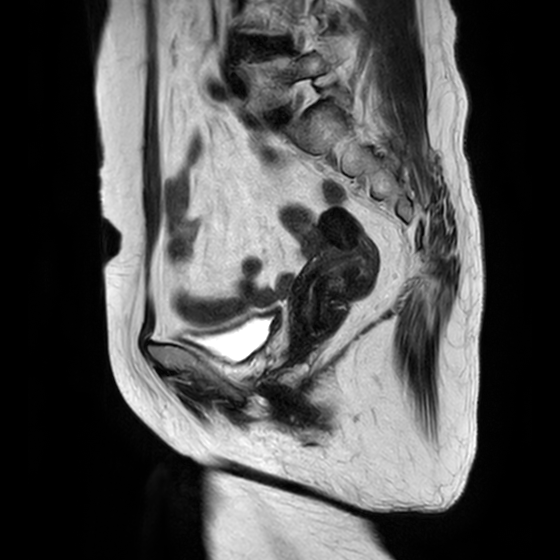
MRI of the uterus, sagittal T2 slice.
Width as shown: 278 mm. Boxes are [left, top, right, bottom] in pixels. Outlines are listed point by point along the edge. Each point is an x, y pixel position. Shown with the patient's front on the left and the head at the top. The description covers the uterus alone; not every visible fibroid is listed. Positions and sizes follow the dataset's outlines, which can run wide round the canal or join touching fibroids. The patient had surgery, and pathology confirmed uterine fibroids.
The plane lies through the endometrial and endocervical canals. The uterus lies retroverted. At least two fibroids are seen. Fibroid 1: 2.3 x 1.8 cm, intramural/subserosal, in the anterior fundus, T2 hypointense to the myometrium. Fibroid 2: 9 x 8 mm, in the posterior body.
The uterus with any fibroids is seen at outline 335,207 349,211 365,237 376,245 377,268 364,297 344,301 345,320 336,330 320,343 297,343 289,329 287,296 319,247 318,218.
The endometrial and endocervical canal lies at outline 354,256 360,256 357,259 352,260 337,269 333,269 328,273 323,274 320,278 314,281 308,316 309,326 313,333 307,328 306,313 306,307 309,301 309,287 311,283 316,275.
Fibroid 1 occupies outline 333,208 347,210 357,221 359,234 354,247 340,248 321,234 318,218 325,211.
Fibroid 2: box [343, 267, 359, 282].